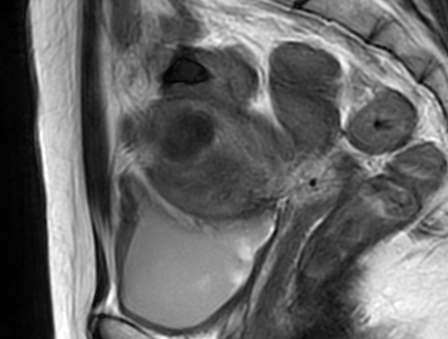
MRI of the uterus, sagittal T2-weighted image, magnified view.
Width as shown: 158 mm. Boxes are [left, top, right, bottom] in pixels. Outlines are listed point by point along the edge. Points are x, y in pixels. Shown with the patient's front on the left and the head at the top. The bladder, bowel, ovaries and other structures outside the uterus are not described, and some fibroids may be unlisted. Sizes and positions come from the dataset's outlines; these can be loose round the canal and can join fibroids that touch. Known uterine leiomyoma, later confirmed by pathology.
Level: through the lateral part of the uterus. A 2.2 x 1.7 cm fibroid is seen. It is hypointense to the myometrium on T2.
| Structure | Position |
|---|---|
| uterus with any fibroids | outline 190,96 238,102 288,135 292,159 272,197 231,214 199,214 157,188 124,123 150,104 |
| fibroid | outline 185,111 199,111 205,115 210,121 211,138 199,156 174,163 161,156 158,142 166,124 |